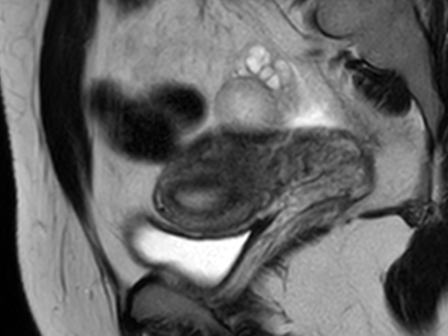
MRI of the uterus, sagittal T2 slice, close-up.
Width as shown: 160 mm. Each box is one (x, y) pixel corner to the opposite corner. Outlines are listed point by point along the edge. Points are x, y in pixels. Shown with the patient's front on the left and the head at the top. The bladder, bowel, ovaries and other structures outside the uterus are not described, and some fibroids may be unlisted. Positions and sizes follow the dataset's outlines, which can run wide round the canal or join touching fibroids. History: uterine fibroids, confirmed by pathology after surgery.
Level: through the body of the uterus and its endometrium.
The uterus is seen at outline 296,129 348,129 371,152 361,163 335,167 289,193 244,229 190,231 155,208 162,171 196,138.
The endometrial canal is seen at outline 178,185 192,185 196,188 225,186 223,192 226,196 212,208 188,209 174,199.